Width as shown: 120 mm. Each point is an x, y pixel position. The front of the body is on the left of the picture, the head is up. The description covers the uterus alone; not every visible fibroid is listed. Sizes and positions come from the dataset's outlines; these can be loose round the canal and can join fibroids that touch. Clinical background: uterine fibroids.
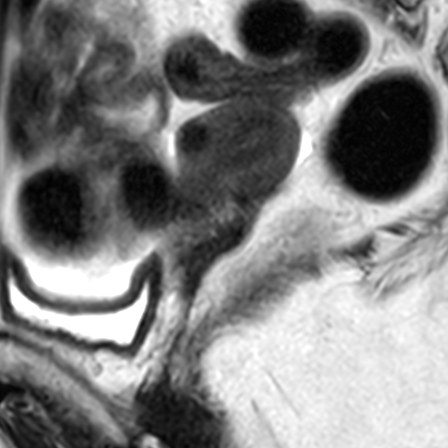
MRI of the pelvis, T2-weighted sagittal section, magnified view.
The plane lies through the edge of the endometrial canal. An intramural/subserosal fibroid at (191, 136) measures 10 x 8 mm. It is hypointense to the myometrium on T2.